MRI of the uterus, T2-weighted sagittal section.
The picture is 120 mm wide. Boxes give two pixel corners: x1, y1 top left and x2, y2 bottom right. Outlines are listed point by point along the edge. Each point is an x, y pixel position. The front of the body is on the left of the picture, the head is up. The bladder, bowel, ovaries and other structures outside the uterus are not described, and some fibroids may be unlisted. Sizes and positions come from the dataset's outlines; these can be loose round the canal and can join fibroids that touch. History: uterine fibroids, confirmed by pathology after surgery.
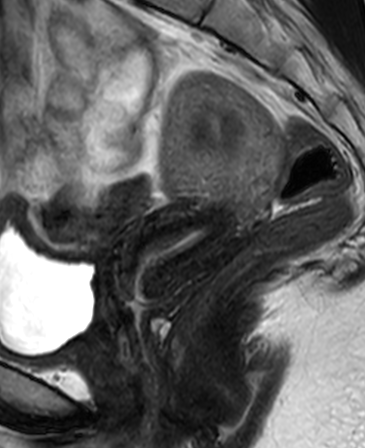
This image runs through the endocervical canal and the edge of the endometrial canal.
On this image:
- Whole uterus: box x1=105 y1=71 x2=286 y2=300
- Endocervical canal: outline 202,226 209,226 208,233 187,251 146,270 142,286 142,299 136,299 136,267 143,258 142,255 146,246 155,240 193,232
- Endometrium: box x1=211 y1=116 x2=219 y2=137